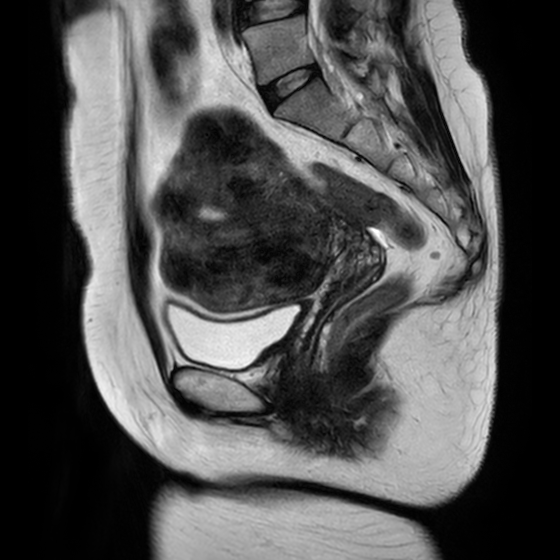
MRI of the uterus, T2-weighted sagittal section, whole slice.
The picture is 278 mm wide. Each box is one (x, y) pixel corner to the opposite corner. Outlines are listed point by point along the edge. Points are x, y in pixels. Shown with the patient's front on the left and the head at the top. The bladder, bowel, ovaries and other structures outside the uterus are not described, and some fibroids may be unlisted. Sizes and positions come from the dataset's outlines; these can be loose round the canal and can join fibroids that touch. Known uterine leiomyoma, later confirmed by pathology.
Level: through the body of the uterus and its endometrium. Seven leiomyomas are recorded on this image. Leiomyoma 1: 37 x 31 mm, intramural/subserosal, at the posterior fundus. Leiomyoma 2: 22 x 19 mm, intramural, at the anterior fundus. Leiomyoma 3: 27 x 14 mm, in the anterior uterine body. Leiomyoma 4: 21 x 16 mm, in the anterior body. Leiomyoma 5: 19 x 18 mm, at the fundus. Leiomyoma 6: 21 x 14 mm, intramural, in the anterior uterine body. Leiomyoma 7: 16 x 13 mm, in the posterior body. All are T2 hypointense to the myometrium. Leiomyoma 1 bulges the serosal contour.
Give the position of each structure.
The uterus occupies outline 222,108 235,108 254,121 280,147 287,165 345,223 345,247 320,286 303,297 213,312 169,287 160,275 164,230 152,212 153,199 171,173 188,119 202,110.
The endometrium lies at outline 203,203 214,210 224,210 224,220 222,222 212,222 198,218 197,211.
Leiomyoma 1 is seen at outline 199,112 204,112 208,117 223,123 225,118 232,114 244,117 251,122 253,126 253,131 249,135 251,150 245,162 241,164 234,164 227,160 214,162 211,159 213,151 208,145 199,154 183,146 186,123 191,116.
Leiomyoma 2 occupies outline 171,249 187,251 193,256 197,256 202,263 203,277 197,280 192,276 191,283 187,288 180,288 173,285 163,270 163,264 167,260 168,252.
Leiomyoma 3: outline 295,253 306,253 312,257 312,263 300,281 285,286 277,286 274,283 265,282 264,274 267,270 278,266.
Leiomyoma 4 is seen at outline 218,245 236,246 244,255 244,268 241,271 233,268 227,276 212,275 205,267 205,260.
Leiomyoma 5 is seen at outline 163,190 178,191 194,198 195,201 187,211 185,217 162,217 160,193.
Leiomyoma 6 is seen at outline 284,236 289,239 288,245 290,249 283,256 270,259 264,265 252,258 250,249 254,241 264,241.
Leiomyoma 7 occupies outline 233,176 252,179 258,189 257,195 254,197 248,197 244,200 234,199 232,191 227,185 230,178.